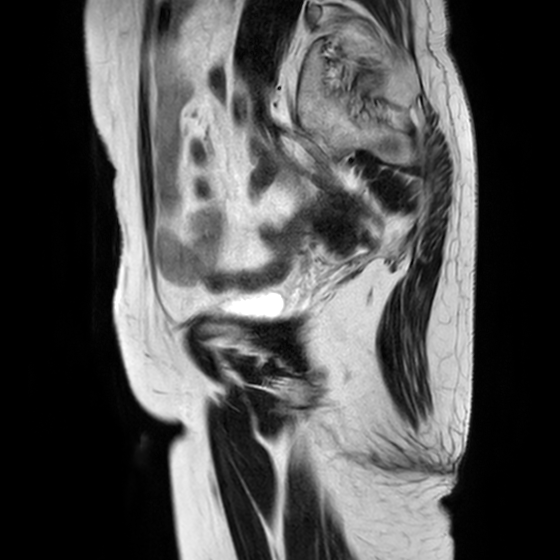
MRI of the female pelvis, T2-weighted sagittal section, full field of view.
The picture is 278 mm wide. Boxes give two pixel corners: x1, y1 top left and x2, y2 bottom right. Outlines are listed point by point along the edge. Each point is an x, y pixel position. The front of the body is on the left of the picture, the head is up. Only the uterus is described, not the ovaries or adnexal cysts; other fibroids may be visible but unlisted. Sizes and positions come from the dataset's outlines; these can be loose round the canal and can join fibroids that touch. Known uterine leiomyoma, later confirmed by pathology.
The plane lies through fibroid tissue at the edge of the uterus. There is a 30 x 25 mm leiomyoma. On T2 it is hypointense relative to the myometrium.
The leiomyoma lies at box x1=312 y1=194 x2=357 y2=253.